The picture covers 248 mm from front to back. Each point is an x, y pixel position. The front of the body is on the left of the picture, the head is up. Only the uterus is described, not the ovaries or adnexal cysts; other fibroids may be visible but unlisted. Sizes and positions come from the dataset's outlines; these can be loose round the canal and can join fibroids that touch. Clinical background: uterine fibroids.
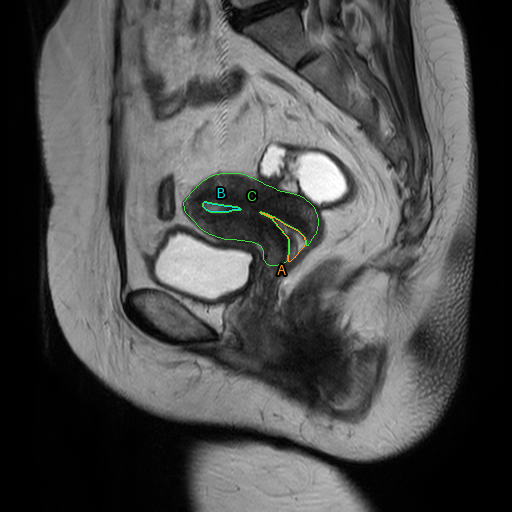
MRI of the female pelvis, T2-weighted sagittal image, with lettered outlines.
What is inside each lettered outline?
A: endocervical canal
B: endometrium
C: myometrium and cervical stroma
The plane lies along the endocervical canal and up the endometrial canal. The uterus lies anteverted.